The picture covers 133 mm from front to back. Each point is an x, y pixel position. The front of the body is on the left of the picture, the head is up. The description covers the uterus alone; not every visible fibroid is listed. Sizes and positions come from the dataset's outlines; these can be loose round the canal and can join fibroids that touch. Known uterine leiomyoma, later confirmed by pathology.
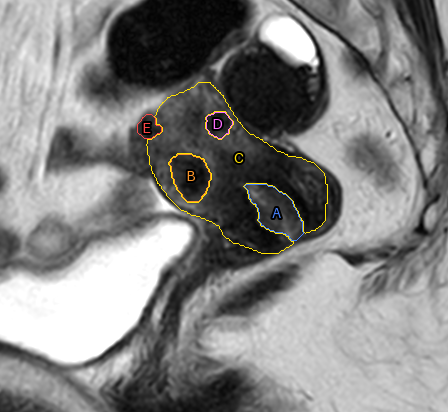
Pelvic MRI, T2-weighted sagittal section, with lettered outlines.
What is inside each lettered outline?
A: endocervical canal
B: myoma 1
C: myometrium and cervical stroma
D: myoma 2
E: myoma 3
The plane lies through the cervix and its canal but beside the endometrium. This slice shows at least three myomas. Myoma 1 at (191, 176): 16 x 11 mm, intramural, T2 hypointense to the myometrium. Myoma 2 at (218, 124): 8 x 8 mm, intramural. Myoma 3 at (146, 127): 8 x 8 mm, subserosal.